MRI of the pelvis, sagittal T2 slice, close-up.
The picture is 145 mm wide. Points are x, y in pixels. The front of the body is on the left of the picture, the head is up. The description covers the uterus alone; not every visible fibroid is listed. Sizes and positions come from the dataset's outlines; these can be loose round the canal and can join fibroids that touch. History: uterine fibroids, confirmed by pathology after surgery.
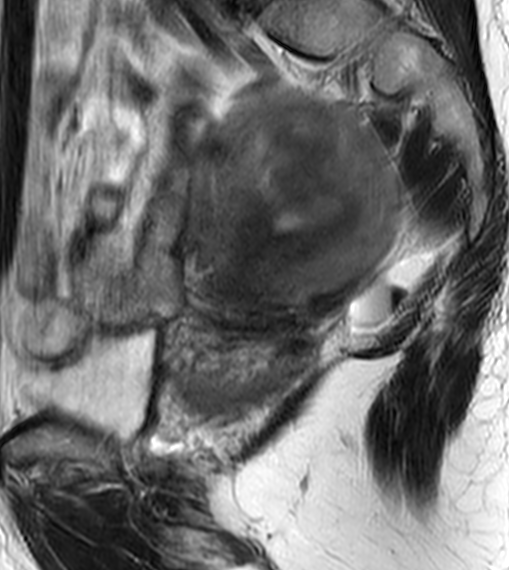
This image runs through the endometrial canal. Two fibroids are recorded on this image. Fibroid 1: 2.7 x 2.0 cm. Fibroid 2: 9 x 9 mm. Fibroid 1 is larger on neighboring slices.
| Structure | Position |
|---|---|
| myometrium | (240, 277) |
| endometrial canal | (323, 211) |
| fibroid 1 | (305, 137) |
| fibroid 2 | (216, 153) |